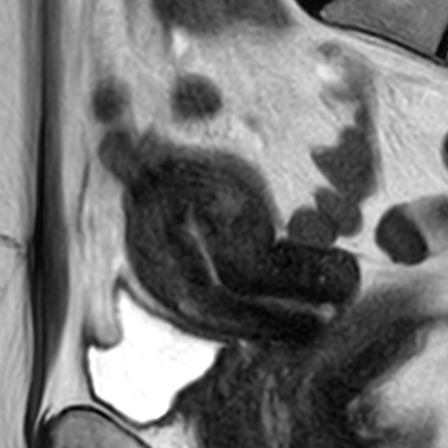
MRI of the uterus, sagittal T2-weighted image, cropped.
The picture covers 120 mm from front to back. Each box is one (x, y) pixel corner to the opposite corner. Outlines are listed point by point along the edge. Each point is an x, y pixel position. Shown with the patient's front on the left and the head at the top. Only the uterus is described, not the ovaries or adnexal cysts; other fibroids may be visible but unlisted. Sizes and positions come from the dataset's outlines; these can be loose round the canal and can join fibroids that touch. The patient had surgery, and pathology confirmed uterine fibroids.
The plane lies along the endocervical canal and up the endometrial canal. Anteverted uterus. In this plane the uterus measures 68 x 41 mm, myomas included. A 10 x 7 mm intramural myoma is seen in the posterior body.
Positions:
- Uterus: box (124, 161) to (356, 343)
- Endometrial and endocervical canal: outline 189,204 193,217 208,226 204,243 215,274 226,289 243,297 291,299 313,308 332,304 330,321 324,323 312,310 289,313 286,308 237,299 215,284 199,243 178,230
- Myoma: box (231, 202) to (258, 236)